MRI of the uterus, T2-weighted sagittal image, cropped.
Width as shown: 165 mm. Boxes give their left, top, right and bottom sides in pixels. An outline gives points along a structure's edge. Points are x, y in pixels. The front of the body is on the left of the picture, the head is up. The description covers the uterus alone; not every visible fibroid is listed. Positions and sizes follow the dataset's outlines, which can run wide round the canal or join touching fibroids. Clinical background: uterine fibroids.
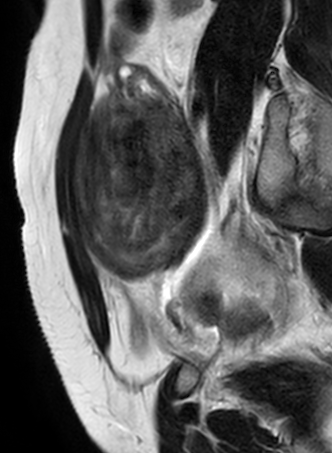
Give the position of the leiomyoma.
Box left=76, top=111, right=193, bottom=258.
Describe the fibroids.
A 76 x 61 mm leiomyoma is seen. It is about isointense to the myometrium on T2.
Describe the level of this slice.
The plane lies through the lateral part of the uterus, away from the endometrium.